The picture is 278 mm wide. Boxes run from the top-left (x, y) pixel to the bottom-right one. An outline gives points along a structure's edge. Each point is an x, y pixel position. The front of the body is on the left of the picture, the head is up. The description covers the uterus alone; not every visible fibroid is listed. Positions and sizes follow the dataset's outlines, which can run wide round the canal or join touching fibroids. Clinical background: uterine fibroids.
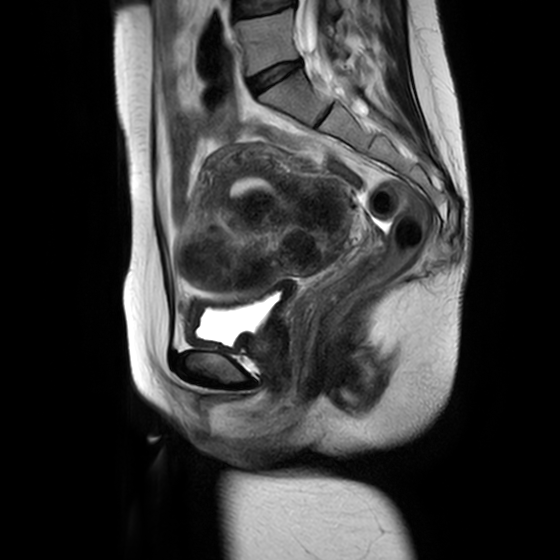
MRI of the pelvis, sagittal T2 slice, full field of view.
Findings: The slice passes through the endometrial canal. At least four leiomyomas are seen. Leiomyoma 1: 47 x 25 mm, at the anterior fundus, T2 hypointense to the myometrium. Leiomyoma 2: 27 x 24 mm, T2 hypointense to the myometrium. Leiomyoma 3: 23 x 22 mm, intramural, in the anterior body just above the isthmus, T2 hypointense to the myometrium. Leiomyoma 4: 19 x 18 mm, in the anterior body. Leiomyoma 1 is larger on neighboring slices.
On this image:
- Whole uterus: outline 241,142 270,143 337,179 349,188 352,218 341,252 324,269 253,289 208,292 178,274 174,246 200,169 217,150
- Endometrium: outline 247,178 265,179 272,185 277,195 262,188 253,189 241,196 229,194 234,183 238,180
- Leiomyoma 1: outline 196,238 218,240 240,258 268,266 271,273 262,280 244,284 224,287 202,286 190,279 180,264 180,249 183,244
- Leiomyoma 2: outline 325,189 342,193 348,208 344,225 339,231 328,235 306,230 296,214 296,207 307,194
- Leiomyoma 3: outline 297,228 311,234 318,244 321,256 316,266 303,272 285,269 277,255 281,239
- Leiomyoma 4: outline 259,200 272,202 279,207 281,212 281,223 270,234 256,233 245,220 246,212 250,206
Impression: Multiple uterine leiomyomas, the largest 47 x 25 mm in this plane.